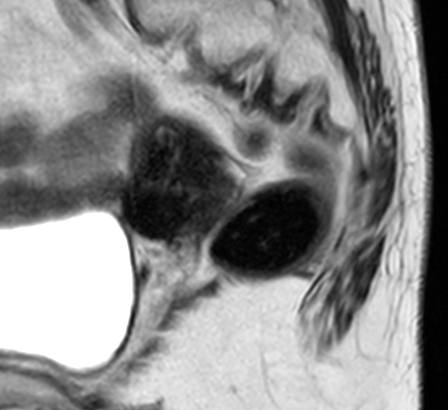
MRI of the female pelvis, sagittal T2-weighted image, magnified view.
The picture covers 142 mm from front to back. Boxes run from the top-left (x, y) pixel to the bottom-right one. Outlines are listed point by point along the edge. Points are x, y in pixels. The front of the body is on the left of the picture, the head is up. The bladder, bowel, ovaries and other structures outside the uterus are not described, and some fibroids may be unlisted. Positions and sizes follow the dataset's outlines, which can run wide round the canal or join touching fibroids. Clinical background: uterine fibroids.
Findings: Level: through fibroid tissue at the edge of the uterus. A fibroid measures 40 x 36 mm. It is heterogeneous on T2, with areas of lower and higher signal.
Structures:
- Fibroid: outline 165,116 185,116 205,124 216,136 234,177 221,218 196,235 149,237 133,227 124,212 124,185 133,174 130,154 135,138 143,126
Impression: Uterine fibroid, 40 x 36 mm in this plane.